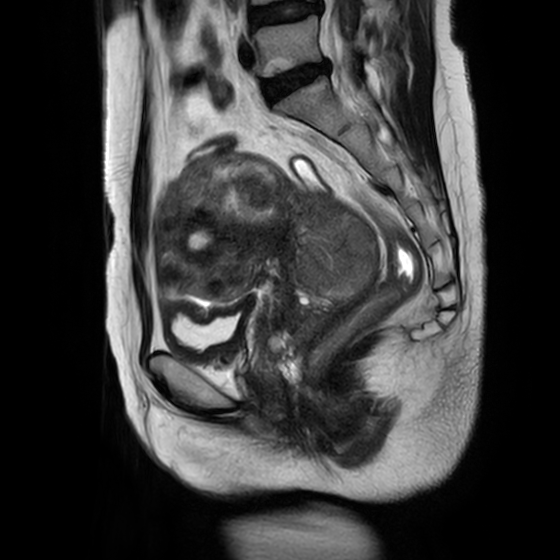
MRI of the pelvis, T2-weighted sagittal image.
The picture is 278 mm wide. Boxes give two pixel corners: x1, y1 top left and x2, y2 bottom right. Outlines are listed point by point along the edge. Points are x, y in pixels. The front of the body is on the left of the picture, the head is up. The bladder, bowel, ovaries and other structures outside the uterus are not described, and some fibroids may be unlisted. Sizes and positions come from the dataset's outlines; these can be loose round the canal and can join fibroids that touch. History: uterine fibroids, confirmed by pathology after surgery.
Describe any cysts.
A 7 mm nabothian cyst is seen.
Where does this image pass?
Level: through the body of the uterus and its endometrium.
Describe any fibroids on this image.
This slice shows at least five fibroids. Fibroid 1 at (335, 253): 48 x 43 mm. Fibroid 2 at (255, 191): 21 x 19 mm, intramural, in the posterior body, T2 isointense to the myometrium. Fibroid 3 at (170, 274): 13 x 11 mm, intramural/subserosal, in the anterior fundus, T2 hypointense to the myometrium. Fibroid 4 at (216, 288): 10 x 10 mm, intramural, in the anterior uterine body, T2 hypointense to the myometrium. Fibroid 5 at (169, 224): 9 x 7 mm, intramural.
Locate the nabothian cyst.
Box x1=298 y1=296 x2=309 y2=304.